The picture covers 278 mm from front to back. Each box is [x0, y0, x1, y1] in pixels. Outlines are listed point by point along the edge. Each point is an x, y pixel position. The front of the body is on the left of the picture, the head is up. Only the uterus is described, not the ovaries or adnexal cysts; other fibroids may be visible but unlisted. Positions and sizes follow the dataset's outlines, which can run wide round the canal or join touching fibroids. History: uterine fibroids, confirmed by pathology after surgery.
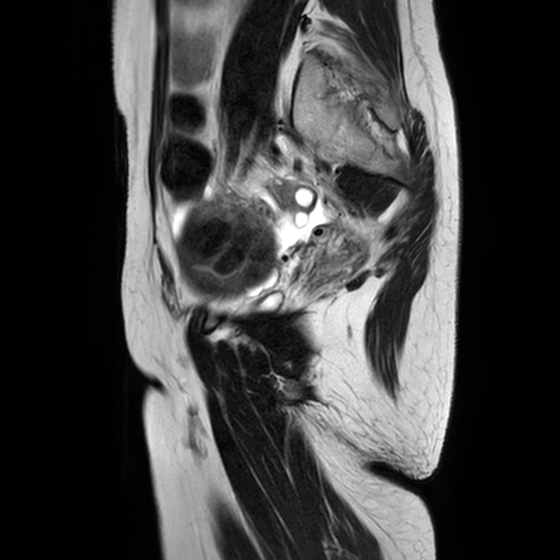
MRI of the uterus, sagittal T2-weighted image, full field of view.
The plane lies through the lateral part of the uterus. A fibroid measures 52 x 47 mm.